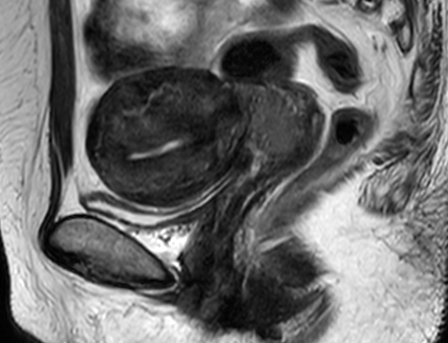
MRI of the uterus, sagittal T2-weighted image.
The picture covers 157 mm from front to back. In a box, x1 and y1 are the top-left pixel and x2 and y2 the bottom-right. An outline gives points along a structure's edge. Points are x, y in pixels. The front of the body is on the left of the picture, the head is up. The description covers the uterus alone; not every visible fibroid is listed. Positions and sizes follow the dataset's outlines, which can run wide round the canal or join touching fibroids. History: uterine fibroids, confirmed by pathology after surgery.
This image runs through the uterine canal. A fibroid measures 2.1 x 1.3 cm. It is larger on neighboring slices. It is of intermediate signal on T2.
Uterus with any fibroids: box x1=86 y1=69 x2=319 y2=207.
Uterine canal: outline 173,140 181,140 181,143 179,145 176,147 172,147 159,154 152,154 147,157 136,157 134,158 127,158 127,157 132,154 145,152.
Fibroid: box x1=257 y1=98 x2=296 y2=153.